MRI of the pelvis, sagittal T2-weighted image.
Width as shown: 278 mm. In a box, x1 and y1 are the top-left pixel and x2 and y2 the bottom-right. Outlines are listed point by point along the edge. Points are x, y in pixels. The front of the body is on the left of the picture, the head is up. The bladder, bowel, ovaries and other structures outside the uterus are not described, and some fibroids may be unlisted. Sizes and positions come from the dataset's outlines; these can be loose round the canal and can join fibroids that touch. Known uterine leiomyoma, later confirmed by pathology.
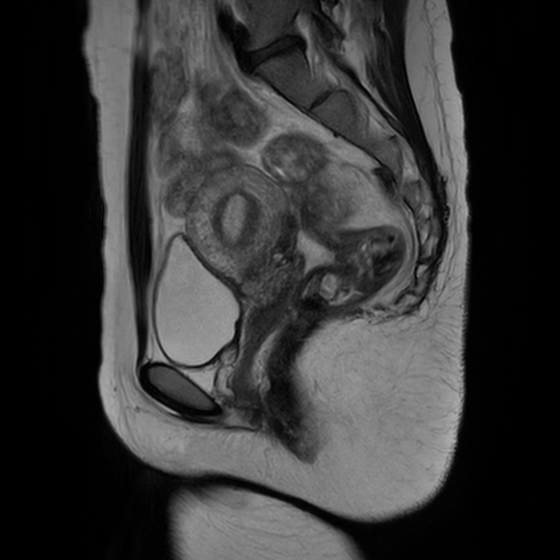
Level: through the body of the uterus and its endometrium. Two myomas are recorded on this image. Myoma 1: 11 x 7 mm, at the posterior isthmus, T2 hypointense to the myometrium. Myoma 2: 6 x 5 mm, in the posterior body.
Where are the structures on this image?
The uterus is seen at outline 238,165 250,166 276,182 297,223 291,247 274,252 242,282 213,265 194,246 186,227 188,212 206,177.
Endometrium: outline 235,195 240,195 244,198 245,215 238,235 232,242 226,238 222,231 222,215 228,199.
Myoma 1 lies at box x1=274 y1=232 x2=290 y2=250.
Myoma 2: box x1=287 y1=216 x2=297 y2=226.